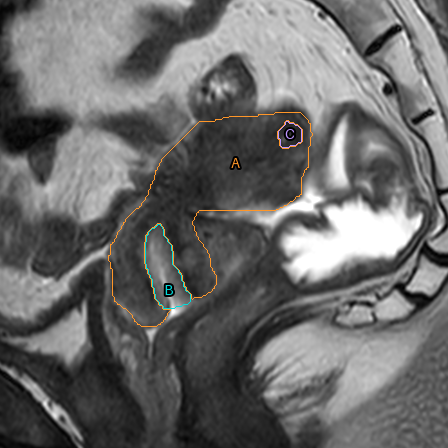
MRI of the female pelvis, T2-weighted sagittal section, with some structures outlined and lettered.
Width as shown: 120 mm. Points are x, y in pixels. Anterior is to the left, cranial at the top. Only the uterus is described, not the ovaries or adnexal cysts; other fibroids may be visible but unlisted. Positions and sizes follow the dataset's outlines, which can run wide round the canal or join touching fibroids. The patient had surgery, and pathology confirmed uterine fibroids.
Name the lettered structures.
A: myometrium and cervical stroma
B: endocervical canal
C: fibroid
This image runs through the cervix and its canal but beside the endometrium. An intramural fibroid at (289, 134) measures 8 x 7 mm.